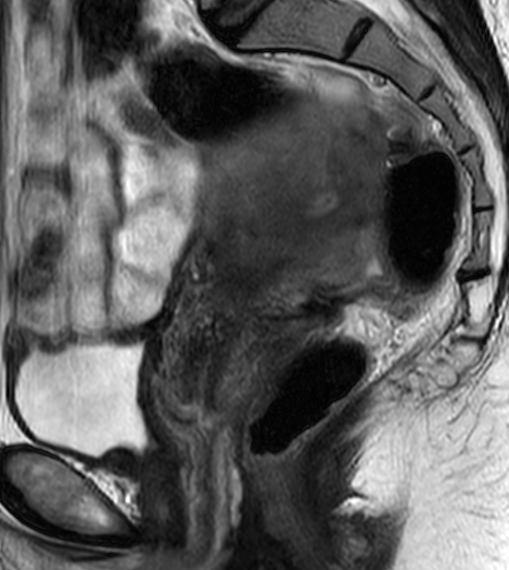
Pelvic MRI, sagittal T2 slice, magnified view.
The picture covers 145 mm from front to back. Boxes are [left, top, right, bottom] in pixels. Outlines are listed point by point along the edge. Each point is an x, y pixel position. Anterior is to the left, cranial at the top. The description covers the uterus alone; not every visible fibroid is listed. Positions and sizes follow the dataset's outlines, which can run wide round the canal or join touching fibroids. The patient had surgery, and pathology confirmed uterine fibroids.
Level: through the endocervical canal and the edge of the endometrial canal.
[{"name": "uterus", "at": "box [162, 106, 386, 417]"}, {"name": "endometrial canal", "at": "box [311, 195, 337, 217]"}, {"name": "endocervical canal", "at": "outline 209,355 209,366 202,392 202,408 198,408 196,407 196,396 200,377 209,360"}]